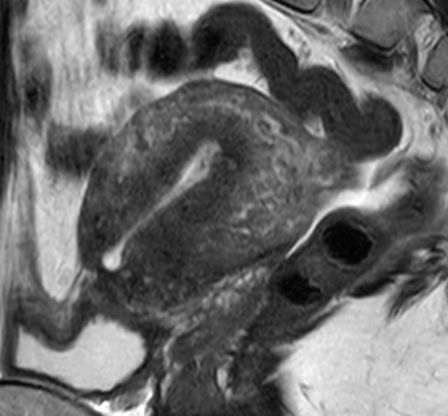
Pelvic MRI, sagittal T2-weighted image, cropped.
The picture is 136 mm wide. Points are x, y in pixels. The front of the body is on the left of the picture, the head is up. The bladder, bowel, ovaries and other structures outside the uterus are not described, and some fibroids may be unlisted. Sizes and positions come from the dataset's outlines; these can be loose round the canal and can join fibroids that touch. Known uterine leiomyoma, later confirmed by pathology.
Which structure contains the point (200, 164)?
Endometrium.
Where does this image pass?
The slice passes through the endometrial canal.
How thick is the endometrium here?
The endometrium is about 6 mm thick on this image.
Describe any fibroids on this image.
There is a 1.2 x 1.0 cm myoma at the posterior fundus at (328, 164). This slice cuts it off-center. It is T2 isointense to the myometrium.
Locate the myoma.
(328, 164).